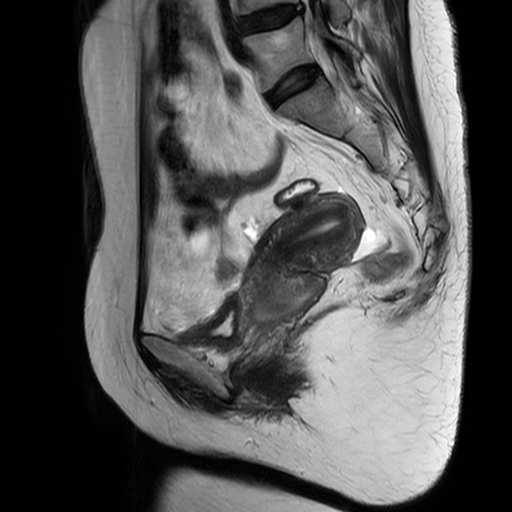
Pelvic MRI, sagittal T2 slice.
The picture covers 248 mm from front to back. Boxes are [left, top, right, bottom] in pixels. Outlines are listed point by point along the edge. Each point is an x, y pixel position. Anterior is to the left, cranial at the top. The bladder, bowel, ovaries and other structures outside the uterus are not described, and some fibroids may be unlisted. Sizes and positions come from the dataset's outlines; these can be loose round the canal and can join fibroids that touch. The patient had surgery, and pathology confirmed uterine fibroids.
This image runs through the endometrial canal. Four leiomyomas are recorded on this image. Leiomyoma 1 at (341, 209): 7 x 7 mm. Leiomyoma 2 at (297, 203): 8 x 6 mm, intramural/subserosal, in the anterior uterine body. Leiomyoma 3 at (307, 262): 9 x 4 mm, intramural, in the posterior body just above the isthmus. Leiomyoma 4 at (289, 256): 6 x 5 mm, intramural.